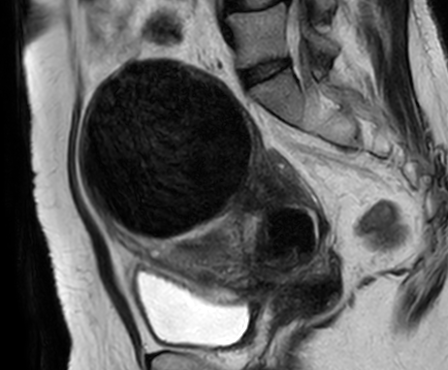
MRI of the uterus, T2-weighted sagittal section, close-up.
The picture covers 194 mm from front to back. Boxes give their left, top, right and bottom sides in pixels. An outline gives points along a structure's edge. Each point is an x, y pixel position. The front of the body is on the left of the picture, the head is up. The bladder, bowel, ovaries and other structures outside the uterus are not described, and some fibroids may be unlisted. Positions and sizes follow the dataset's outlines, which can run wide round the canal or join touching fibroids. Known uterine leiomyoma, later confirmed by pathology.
Findings: Level: through the myometrium beside the endometrial canal. This slice shows at least two myomas. Myoma 1: 78 x 76 mm, intramural/subserosal. Myoma 2: 35 x 29 mm. Both are hypointense to the myometrium on T2. Myoma 1 lies mostly within the myometrium and has a subserosal part.
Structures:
- Uterus: box left=78, top=57, right=343, bottom=311
- Myoma 1: box left=78, top=61, right=253, bottom=236
- Myoma 2: box left=254, top=201, right=327, bottom=269
Impression: Uterine myomas; the largest on this image measures 78 x 76 mm.